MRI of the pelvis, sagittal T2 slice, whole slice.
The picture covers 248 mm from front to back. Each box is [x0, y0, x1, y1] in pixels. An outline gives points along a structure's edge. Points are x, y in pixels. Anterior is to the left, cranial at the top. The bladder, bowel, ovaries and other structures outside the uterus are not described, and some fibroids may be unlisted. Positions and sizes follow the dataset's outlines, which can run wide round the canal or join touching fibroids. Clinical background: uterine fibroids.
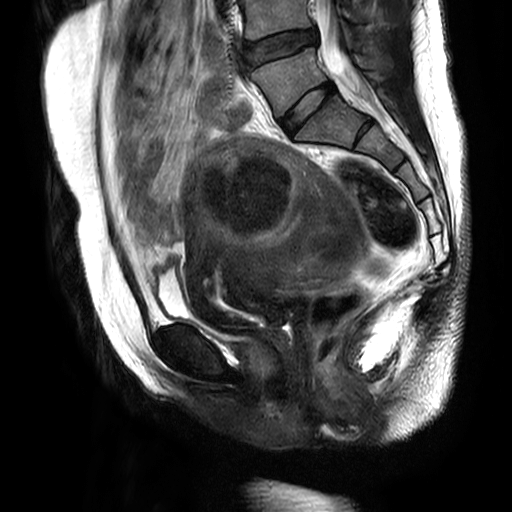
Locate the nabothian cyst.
Box [249, 318, 253, 320].
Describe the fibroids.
At least two fibroids are seen. Fibroid 1 at (244, 198): 5.1 x 4.3 cm, intramural, in the anterior body. Fibroid 2 at (332, 248): 2.6 x 1.5 cm, in the posterior fundus, T2 hypointense to the myometrium.
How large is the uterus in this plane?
Size of the uterus in this plane: 9.7 x 9.6 cm, fibroids included.
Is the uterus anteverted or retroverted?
The uterus lies retroverted.